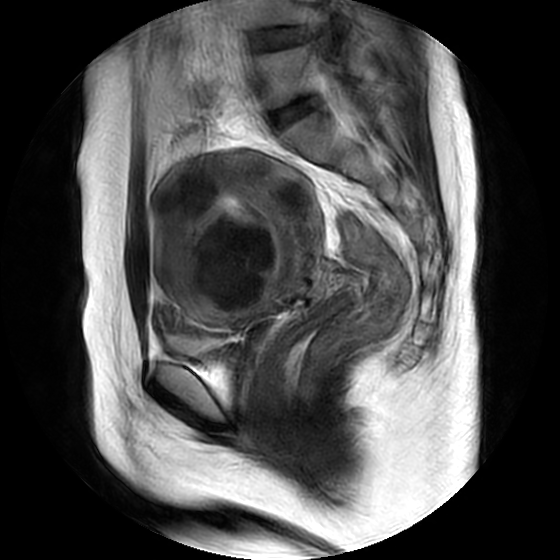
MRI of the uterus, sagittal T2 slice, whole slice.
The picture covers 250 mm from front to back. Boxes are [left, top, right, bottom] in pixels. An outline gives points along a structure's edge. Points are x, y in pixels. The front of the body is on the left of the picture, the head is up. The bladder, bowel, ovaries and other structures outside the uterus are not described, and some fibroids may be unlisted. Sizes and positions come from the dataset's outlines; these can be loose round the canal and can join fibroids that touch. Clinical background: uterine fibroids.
Findings: The plane lies through the myometrium, at the margin of the endometrial canal. At least five leiomyomas are seen. Leiomyoma 1: 44 x 37 mm, in the anterior body, T2 hypointense to the myometrium. Leiomyoma 2: 30 x 21 mm, at the anterior fundus, T2 hypointense to the myometrium. Leiomyoma 3: 19 x 15 mm, intramural, in the posterior body, T2 hypointense to the myometrium. Leiomyoma 4: 11 x 8 mm, intramural, in the posterior fundus. Leiomyoma 5: 8 x 6 mm, intramural/subserosal, in the anterior uterine body.
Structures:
- Whole uterus: box [152, 148, 323, 328]
- Endometrium: box [222, 196, 238, 215]
- Leiomyoma 1: box [192, 214, 273, 311]
- Leiomyoma 2: box [152, 171, 217, 219]
- Leiomyoma 3: box [270, 181, 309, 217]
- Leiomyoma 4: box [247, 159, 270, 176]
- Leiomyoma 5: box [155, 269, 170, 285]
Impression: Uterine leiomyomas; the largest on this image measures 44 x 37 mm.